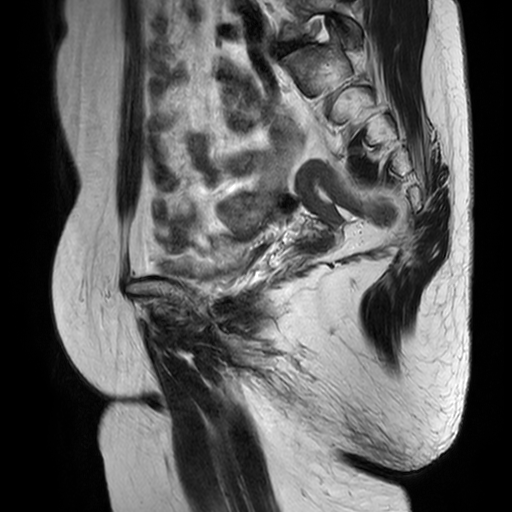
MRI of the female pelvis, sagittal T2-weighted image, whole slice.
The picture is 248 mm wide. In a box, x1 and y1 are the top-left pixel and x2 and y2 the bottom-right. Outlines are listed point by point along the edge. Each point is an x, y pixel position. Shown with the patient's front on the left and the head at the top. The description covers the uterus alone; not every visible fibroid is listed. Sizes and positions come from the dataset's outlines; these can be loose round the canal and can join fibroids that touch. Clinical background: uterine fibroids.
The plane lies through the lateral part of the uterus. This slice shows at least two fibroids. Fibroid 1: 11 x 11 mm, T2 hypointense to the myometrium. Fibroid 2: 7 x 5 mm, intramural/subserosal.
The whole uterus lies at box x1=214 y1=189 x2=299 y2=234.
Fibroid 1: box x1=279 y1=193 x2=299 y2=213.
Fibroid 2: box x1=214 y1=201 x2=226 y2=211.